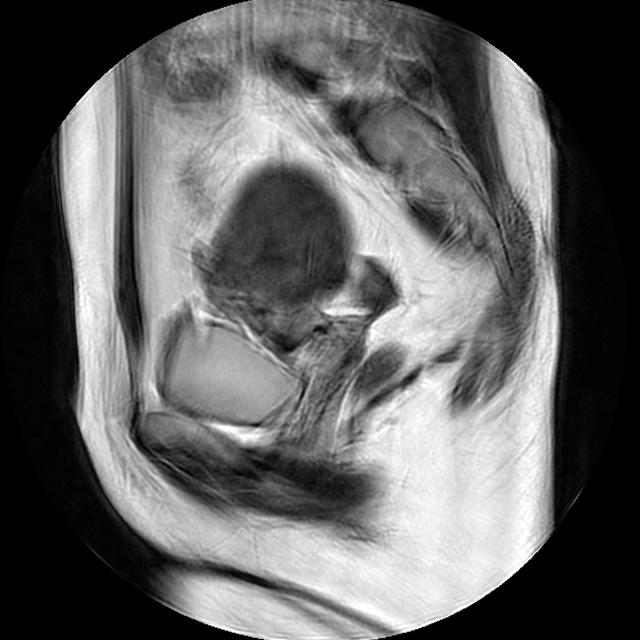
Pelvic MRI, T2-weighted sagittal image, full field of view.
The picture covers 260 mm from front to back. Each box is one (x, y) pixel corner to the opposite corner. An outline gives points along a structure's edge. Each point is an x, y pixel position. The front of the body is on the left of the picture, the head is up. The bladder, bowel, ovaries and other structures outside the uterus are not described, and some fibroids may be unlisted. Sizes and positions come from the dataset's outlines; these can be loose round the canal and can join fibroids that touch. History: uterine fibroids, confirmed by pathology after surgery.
Level: through the lateral part of the uterus, away from the endometrium.
The whole uterus is seen at outline 275,165 307,170 346,212 344,278 339,290 319,303 287,305 210,282 199,272 198,255 237,190 258,169.